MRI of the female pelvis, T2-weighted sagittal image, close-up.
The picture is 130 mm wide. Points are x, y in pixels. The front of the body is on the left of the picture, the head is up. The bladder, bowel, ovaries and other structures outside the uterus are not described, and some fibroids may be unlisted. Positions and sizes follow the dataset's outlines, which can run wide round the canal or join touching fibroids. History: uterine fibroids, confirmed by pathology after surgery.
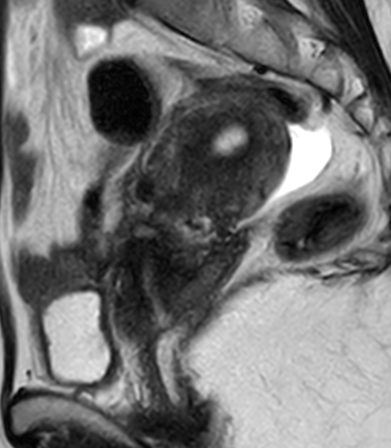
The plane lies along the endocervical canal and up the endometrial canal. Size of the uterus in this plane: 91 x 46 mm, leiomyomas included. A 9 x 7 mm intramural leiomyoma is seen low in the anterior body, near the isthmus.
The myometrium is seen at (196, 192).
The endometrium lies at (234, 140).
The endocervical canal is seen at (161, 317).
The leiomyoma is seen at (144, 190).